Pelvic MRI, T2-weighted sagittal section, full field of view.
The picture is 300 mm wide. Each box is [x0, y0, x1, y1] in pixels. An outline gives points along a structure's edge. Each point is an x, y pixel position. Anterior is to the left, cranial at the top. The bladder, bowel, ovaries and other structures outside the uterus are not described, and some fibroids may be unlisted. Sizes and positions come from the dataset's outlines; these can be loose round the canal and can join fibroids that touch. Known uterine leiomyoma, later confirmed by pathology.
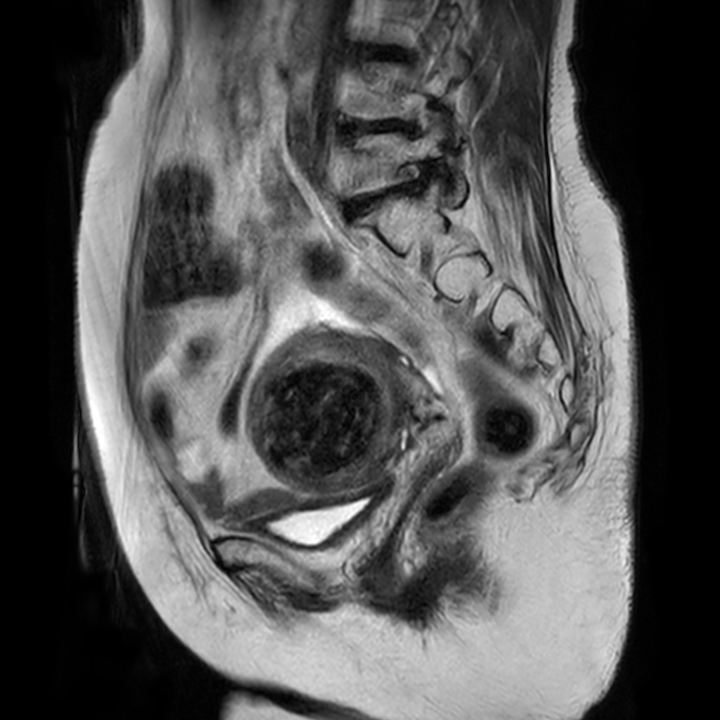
The slice passes through the lateral part of the uterus, away from the endometrium. A fibroid measures 54 x 48 mm. It is T2 hypointense to the myometrium.
The uterus with any fibroids occupies outline 311,323 352,325 380,336 419,381 420,411 390,473 340,495 289,487 271,476 247,446 251,376 284,336.
The fibroid occupies outline 313,363 339,363 371,381 382,400 382,416 373,442 339,469 296,479 262,443 255,409 273,374.